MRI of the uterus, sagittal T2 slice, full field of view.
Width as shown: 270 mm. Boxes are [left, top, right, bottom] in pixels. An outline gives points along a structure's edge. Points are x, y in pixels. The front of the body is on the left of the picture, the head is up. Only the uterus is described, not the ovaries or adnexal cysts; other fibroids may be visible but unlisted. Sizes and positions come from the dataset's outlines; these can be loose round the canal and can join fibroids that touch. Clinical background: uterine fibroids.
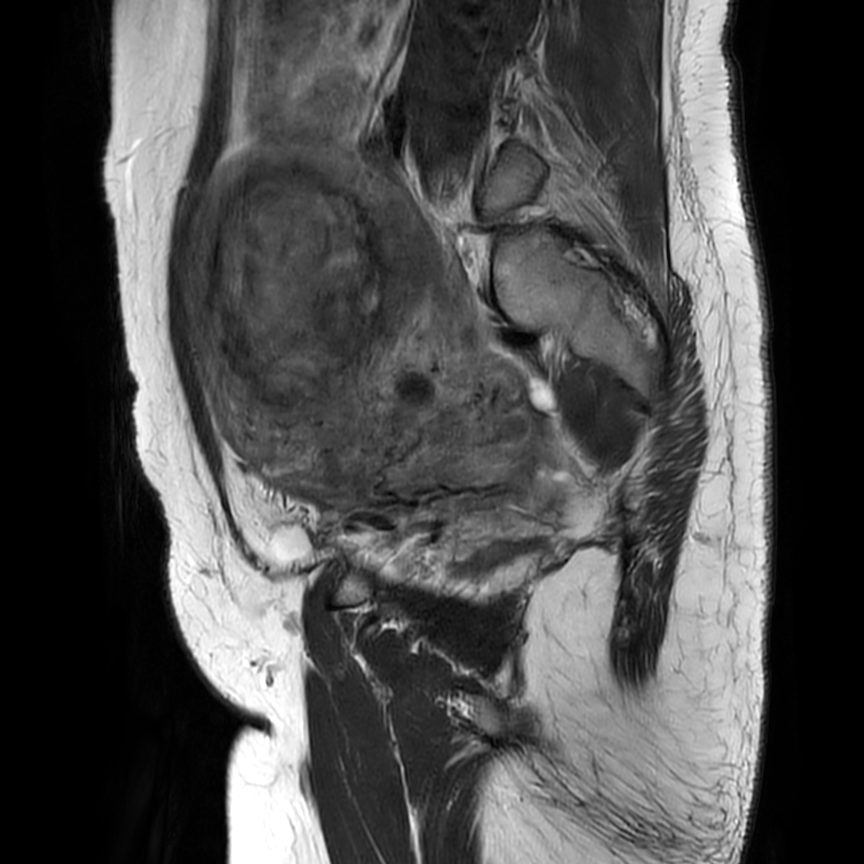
Findings: The plane lies through the lateral part of the uterus. Two leiomyomas are recorded on this image. Leiomyoma 1: 75 x 55 mm, intramural, T2 isointense to the myometrium. Leiomyoma 2: 12 x 10 mm, intramural, T2 hypointense to the myometrium.
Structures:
- Uterus with any fibroids: box [186, 139, 546, 528]
- Leiomyoma 1: box [212, 167, 385, 404]
- Leiomyoma 2: box [399, 370, 436, 404]
Impression: Uterine leiomyomas; the largest on this image measures 75 x 55 mm.